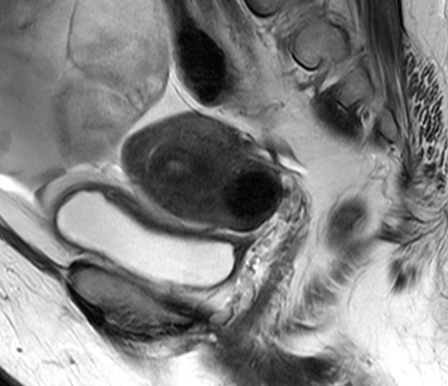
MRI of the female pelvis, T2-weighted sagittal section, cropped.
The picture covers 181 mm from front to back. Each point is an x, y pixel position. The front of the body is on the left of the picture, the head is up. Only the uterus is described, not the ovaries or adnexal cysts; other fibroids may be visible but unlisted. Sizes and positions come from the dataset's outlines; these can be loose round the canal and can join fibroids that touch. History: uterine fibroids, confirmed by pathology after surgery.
Findings: The plane lies through the edge of the endometrial canal. A 24 x 18 mm intramural/subserosal fibroid is seen at (253, 193). It bulges the serosal contour. On T2 it is hypointense relative to the myometrium.
Impression: Intramural/subserosal uterine fibroid, 24 x 18 mm in this plane.